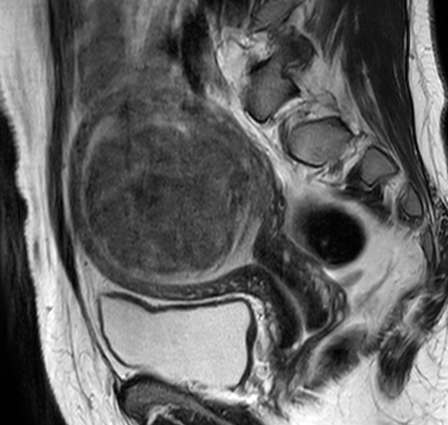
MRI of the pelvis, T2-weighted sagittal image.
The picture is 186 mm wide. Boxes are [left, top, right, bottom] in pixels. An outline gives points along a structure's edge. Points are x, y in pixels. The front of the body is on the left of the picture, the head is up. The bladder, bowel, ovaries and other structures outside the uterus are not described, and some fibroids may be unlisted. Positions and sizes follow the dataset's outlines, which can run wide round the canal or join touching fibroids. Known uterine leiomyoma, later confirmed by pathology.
This image runs through the endometrial and endocervical canals. A transmural (submucosal/subserosal) fibroid measures 74 x 68 mm. It is T2 isointense to the myometrium.